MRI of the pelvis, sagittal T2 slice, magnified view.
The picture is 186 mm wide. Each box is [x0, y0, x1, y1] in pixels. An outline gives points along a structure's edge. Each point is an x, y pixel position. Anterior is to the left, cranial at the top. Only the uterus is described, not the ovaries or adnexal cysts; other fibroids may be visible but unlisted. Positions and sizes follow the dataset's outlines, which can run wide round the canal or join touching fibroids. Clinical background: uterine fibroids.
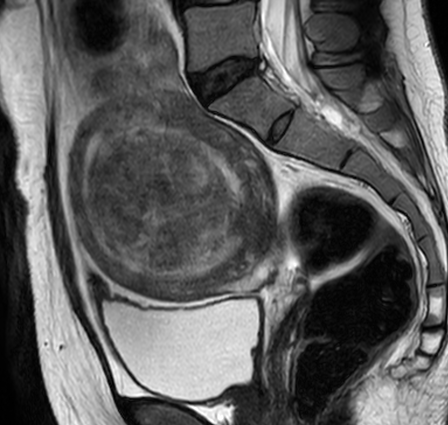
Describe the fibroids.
A 7.7 x 6.4 cm fibroid is seen. It has heterogeneous T2 signal.
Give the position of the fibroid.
Box [84, 125, 251, 281].
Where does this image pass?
The plane lies through the lateral part of the uterus.